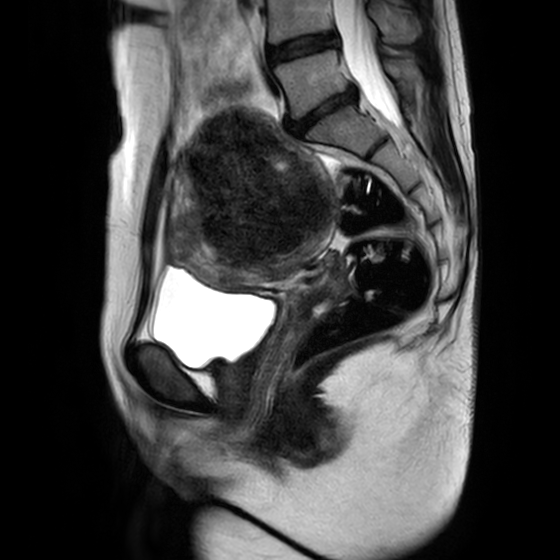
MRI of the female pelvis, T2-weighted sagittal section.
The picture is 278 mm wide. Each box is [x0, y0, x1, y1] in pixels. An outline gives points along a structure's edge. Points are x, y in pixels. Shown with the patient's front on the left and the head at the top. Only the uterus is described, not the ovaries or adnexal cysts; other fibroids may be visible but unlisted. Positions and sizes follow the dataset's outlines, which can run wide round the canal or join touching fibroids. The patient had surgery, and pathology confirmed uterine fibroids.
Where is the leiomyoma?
Box [185, 107, 330, 262].
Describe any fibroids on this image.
An intramural/subserosal leiomyoma measures 81 x 69 mm. It bulges the serosal contour. It is T2 hypointense to the myometrium.
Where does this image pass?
This image runs through the lateral part of the uterus.